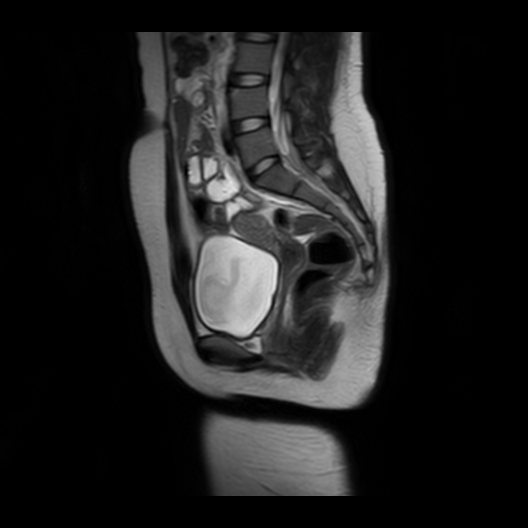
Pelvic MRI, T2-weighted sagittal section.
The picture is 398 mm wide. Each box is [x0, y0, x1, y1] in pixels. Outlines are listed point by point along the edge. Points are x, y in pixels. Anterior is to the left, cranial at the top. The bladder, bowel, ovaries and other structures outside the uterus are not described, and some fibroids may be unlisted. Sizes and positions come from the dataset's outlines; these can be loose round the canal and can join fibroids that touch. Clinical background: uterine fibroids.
Level: through the myometrium, with the endometrium out of plane.
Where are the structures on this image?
Uterus with any fibroids (part 1): outline 239,214 248,217 264,217 273,233 272,243 268,247 264,247 242,237 236,227 236,218.
The uterus with any fibroids (part 2) lies at outline 282,244 299,244 301,246 303,254 297,264 290,266 284,264 280,251.